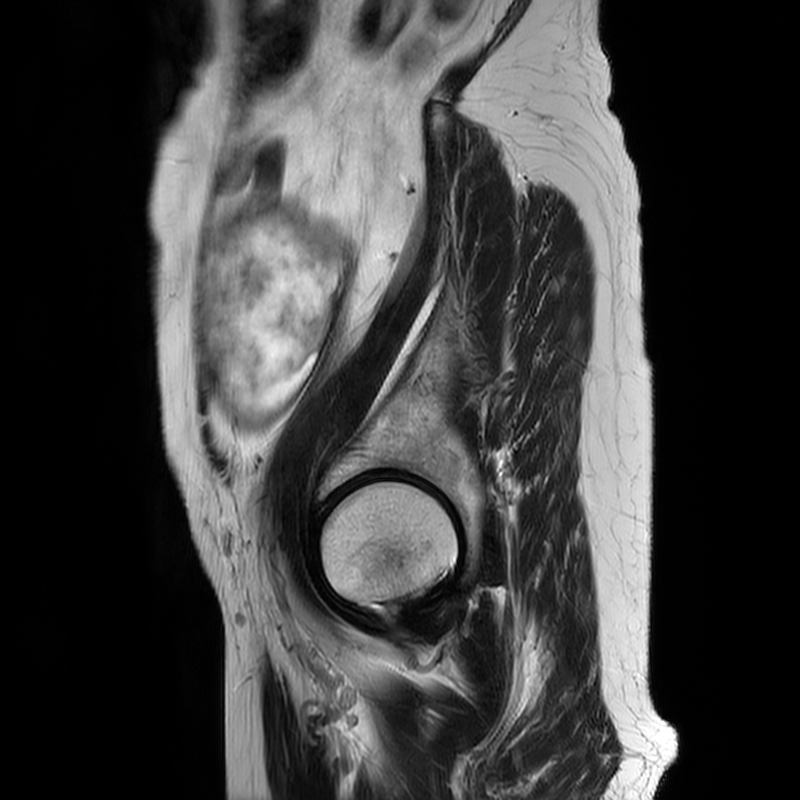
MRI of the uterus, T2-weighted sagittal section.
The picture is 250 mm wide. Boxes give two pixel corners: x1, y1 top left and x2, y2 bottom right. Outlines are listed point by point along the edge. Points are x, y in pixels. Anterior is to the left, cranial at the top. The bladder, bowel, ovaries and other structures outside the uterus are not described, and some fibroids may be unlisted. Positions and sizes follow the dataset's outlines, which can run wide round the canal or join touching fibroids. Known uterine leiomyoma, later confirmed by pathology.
The slice passes through a fibroid, away from the endometrium. A myoma measures 7.7 x 4.5 cm. It has heterogeneous T2 signal.